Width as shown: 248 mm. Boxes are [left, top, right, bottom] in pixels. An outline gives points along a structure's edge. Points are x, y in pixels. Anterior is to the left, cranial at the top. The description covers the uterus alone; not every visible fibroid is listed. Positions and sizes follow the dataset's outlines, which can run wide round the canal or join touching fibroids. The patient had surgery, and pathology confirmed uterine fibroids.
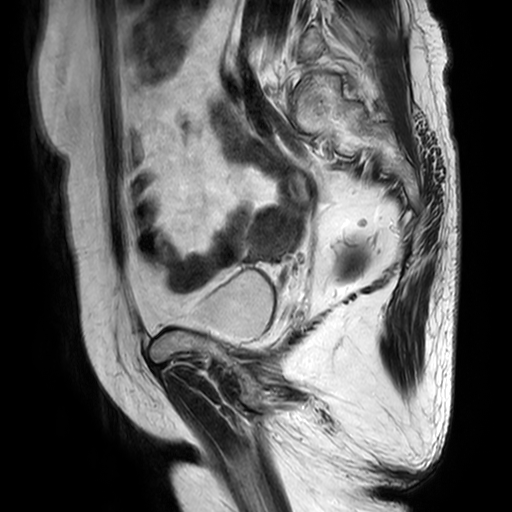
MRI of the uterus, sagittal T2 slice, full field of view.
This image runs through the lateral part of the uterus.
The uterus occupies box [247, 205, 304, 260].